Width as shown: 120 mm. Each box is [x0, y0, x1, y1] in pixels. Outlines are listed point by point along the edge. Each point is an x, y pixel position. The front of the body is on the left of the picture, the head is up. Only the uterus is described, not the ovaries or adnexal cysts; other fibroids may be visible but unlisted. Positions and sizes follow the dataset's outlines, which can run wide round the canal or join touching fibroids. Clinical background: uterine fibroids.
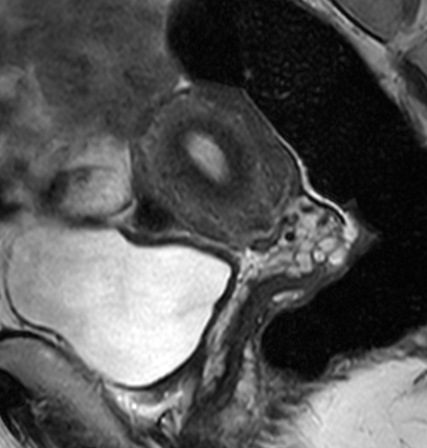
MRI of the uterus, sagittal T2 slice, magnified view.
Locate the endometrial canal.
Box [183, 131, 228, 183].
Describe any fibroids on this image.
A myoma in the anterior body at (154, 214) measures 1.1 x 1.0 cm. This slice cuts it off-center. It is T2 hypointense to the myometrium.
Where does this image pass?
The plane lies through the body of the uterus and its endometrium.
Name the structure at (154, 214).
Myoma.